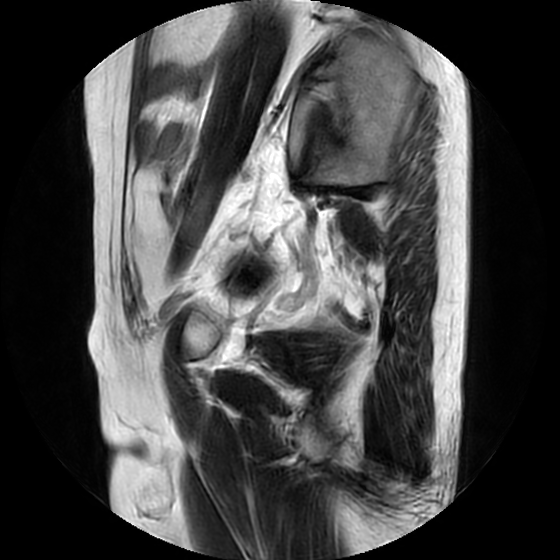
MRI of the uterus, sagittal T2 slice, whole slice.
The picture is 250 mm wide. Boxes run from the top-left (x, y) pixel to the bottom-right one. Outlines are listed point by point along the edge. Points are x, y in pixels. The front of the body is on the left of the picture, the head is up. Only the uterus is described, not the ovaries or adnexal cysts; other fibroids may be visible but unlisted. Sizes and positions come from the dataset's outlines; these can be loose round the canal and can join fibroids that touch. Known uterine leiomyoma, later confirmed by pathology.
The plane lies through the lateral part of the uterus. There is a 1.7 x 1.3 cm leiomyoma. It is larger on neighboring slices. It is hypointense to the myometrium on T2.
The uterus with any fibroids is seen at outline 238,243 264,247 279,260 279,279 268,293 257,299 234,296 216,282 217,255 222,248.
Leiomyoma: outline 245,264 259,264 269,268 267,280 256,289 249,292 242,289 234,280 241,266.